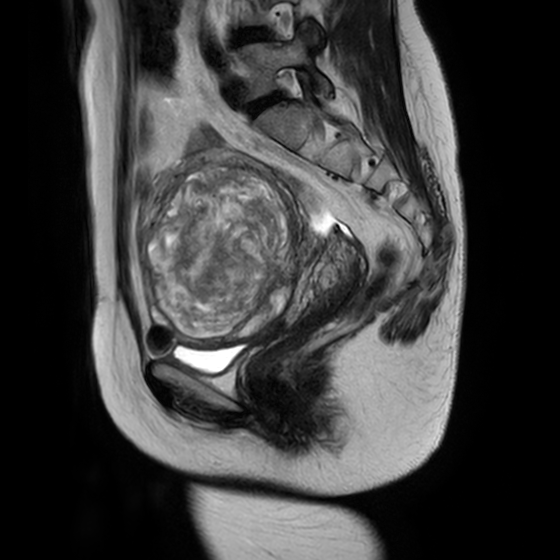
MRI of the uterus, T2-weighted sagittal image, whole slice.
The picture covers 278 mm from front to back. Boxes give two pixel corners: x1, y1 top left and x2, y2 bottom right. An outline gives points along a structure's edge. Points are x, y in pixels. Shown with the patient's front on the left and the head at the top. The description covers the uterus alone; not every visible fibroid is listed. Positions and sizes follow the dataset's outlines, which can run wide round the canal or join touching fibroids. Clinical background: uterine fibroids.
This image runs through the lateral part of the uterus, away from the endometrium. There is a 102 x 76 mm intramural/subserosal myoma. It bulges the serosal contour. It is heterogeneous on T2, with areas of lower and higher signal.
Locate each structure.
The whole uterus lies at box x1=137 y1=147 x2=302 y2=352.
The myoma is seen at box x1=147 y1=169 x2=296 y2=352.